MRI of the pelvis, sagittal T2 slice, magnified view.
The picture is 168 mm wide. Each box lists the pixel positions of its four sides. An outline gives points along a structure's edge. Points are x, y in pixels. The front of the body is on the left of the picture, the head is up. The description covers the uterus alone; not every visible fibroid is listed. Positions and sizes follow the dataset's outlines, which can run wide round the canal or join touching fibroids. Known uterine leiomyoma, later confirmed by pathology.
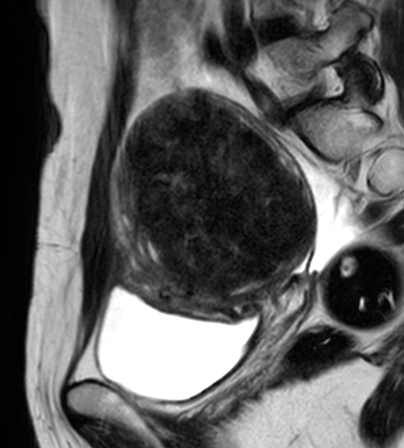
The plane lies through the lateral part of the uterus. An intramural fibroid measures 84 x 71 mm. It reaches the serosa. It is hypointense to the myometrium on T2.
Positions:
- Uterus: outline (188, 93) (221, 94) (250, 114) (294, 161) (314, 203) (315, 242) (309, 258) (255, 302) (202, 307) (168, 301) (143, 283) (129, 252) (118, 200) (121, 142) (145, 108)
- Fibroid: outline (183, 102) (212, 105) (259, 134) (299, 179) (312, 208) (313, 231) (306, 245) (278, 272) (251, 286) (215, 293) (173, 272) (158, 258) (138, 213) (132, 146) (156, 114)